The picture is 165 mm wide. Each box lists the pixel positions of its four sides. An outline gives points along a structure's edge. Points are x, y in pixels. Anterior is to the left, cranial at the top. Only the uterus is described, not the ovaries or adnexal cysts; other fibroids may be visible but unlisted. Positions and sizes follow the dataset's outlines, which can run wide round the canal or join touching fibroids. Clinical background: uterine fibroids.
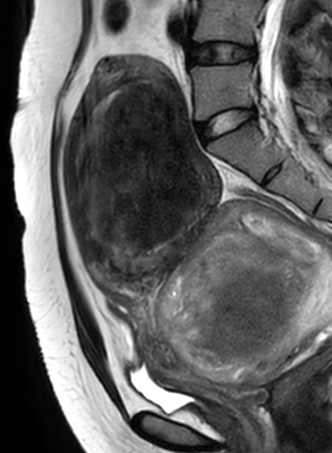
MRI of the female pelvis, sagittal T2-weighted image, cropped.
The slice passes through the body of the uterus and its endometrium. There is an 84 x 66 mm fibroid in the posterior body. On T2 it is hypointense relative to the myometrium.
The uterus with any fibroids lies at outline (123, 55) (149, 56) (174, 74) (187, 101) (193, 138) (222, 181) (210, 215) (152, 290) (148, 307) (140, 311) (125, 309) (88, 273) (63, 176) (69, 127) (94, 70) (101, 59).
The endometrial canal is seen at outline (123, 86) (117, 91) (110, 103) (98, 113) (87, 134) (82, 151) (78, 158) (78, 168) (80, 171) (79, 185) (76, 178) (76, 165) (90, 114) (102, 97).
The fibroid is seen at outline (143, 81) (168, 91) (179, 139) (204, 171) (209, 187) (206, 207) (190, 225) (146, 249) (111, 244) (100, 237) (87, 221) (78, 188) (79, 158) (99, 113) (126, 84).